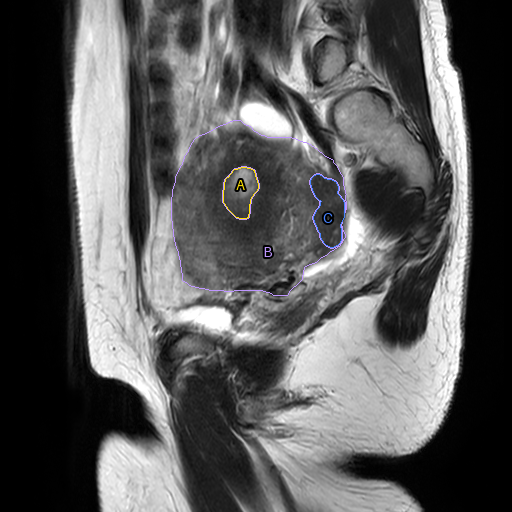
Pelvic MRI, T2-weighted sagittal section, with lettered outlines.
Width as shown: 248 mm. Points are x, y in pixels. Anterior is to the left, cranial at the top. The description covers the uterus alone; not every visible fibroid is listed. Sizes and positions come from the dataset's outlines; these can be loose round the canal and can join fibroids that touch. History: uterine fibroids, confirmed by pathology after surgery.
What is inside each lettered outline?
A: endometrial canal
B: myometrium
C: leiomyoma
The slice passes through the body of the uterus and its endometrium. A 3.7 x 1.7 cm intramural/subserosal leiomyoma is seen. It is T2 hypointense to the myometrium.